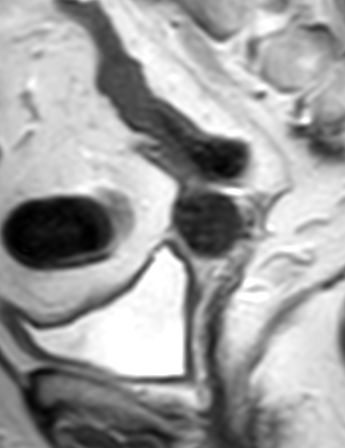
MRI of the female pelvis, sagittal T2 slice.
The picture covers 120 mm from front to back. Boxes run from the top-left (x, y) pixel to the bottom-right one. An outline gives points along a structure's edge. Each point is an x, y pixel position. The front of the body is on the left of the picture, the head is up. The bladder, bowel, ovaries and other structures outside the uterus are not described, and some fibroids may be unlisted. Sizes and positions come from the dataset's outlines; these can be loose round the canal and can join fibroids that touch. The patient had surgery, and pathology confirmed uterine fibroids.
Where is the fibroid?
Box (173, 194) to (242, 256).
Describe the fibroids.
A 26 x 23 mm fibroid is seen at (210, 223). It is T2 hypointense to the myometrium.
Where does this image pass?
The plane lies through fibroid tissue at the edge of the uterus.